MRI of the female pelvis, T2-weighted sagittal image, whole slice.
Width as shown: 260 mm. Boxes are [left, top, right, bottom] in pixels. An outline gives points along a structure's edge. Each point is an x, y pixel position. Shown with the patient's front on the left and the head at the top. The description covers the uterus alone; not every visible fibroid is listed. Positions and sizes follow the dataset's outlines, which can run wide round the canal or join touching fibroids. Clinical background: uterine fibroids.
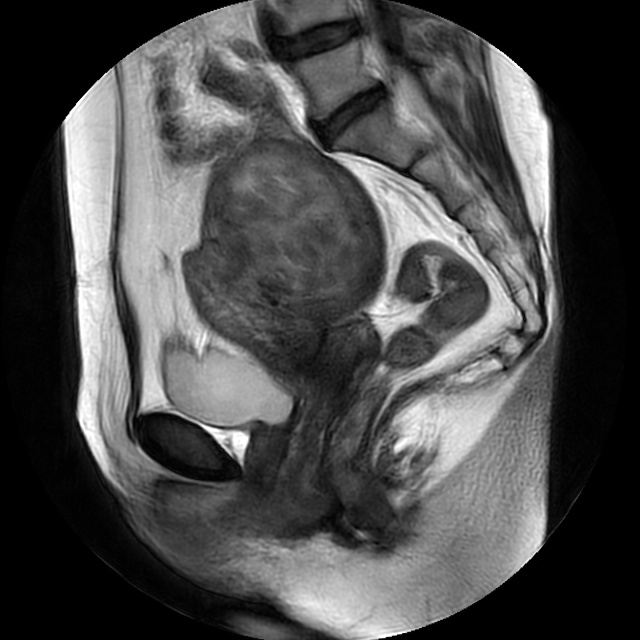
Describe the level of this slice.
The slice passes through the lateral part of the uterus.
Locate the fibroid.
Box [224, 152, 370, 290].
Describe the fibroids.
A 67 x 50 mm intramural fibroid is seen. It reaches the serosa.